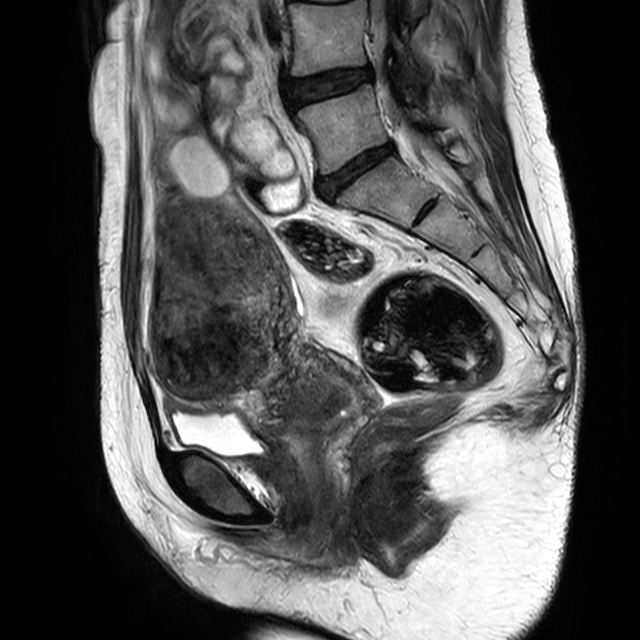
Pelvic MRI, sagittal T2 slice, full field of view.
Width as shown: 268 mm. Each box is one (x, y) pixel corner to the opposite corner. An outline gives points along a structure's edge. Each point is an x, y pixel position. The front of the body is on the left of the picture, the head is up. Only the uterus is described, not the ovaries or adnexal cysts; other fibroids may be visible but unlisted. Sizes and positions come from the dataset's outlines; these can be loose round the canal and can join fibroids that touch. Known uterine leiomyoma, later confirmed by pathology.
Level: through the lateral part of the uterus, away from the endometrium. A fibroid measures 43 x 38 mm. This slice cuts it off-center.
Uterus with any fibroids (part 1): box (149, 196) to (298, 398).
Uterus with any fibroids (part 2): box (278, 381) to (350, 423).
Fibroid: box (155, 298) to (239, 392).